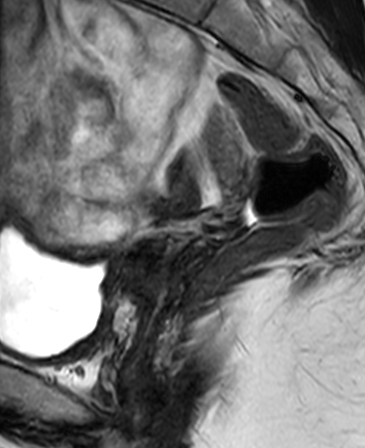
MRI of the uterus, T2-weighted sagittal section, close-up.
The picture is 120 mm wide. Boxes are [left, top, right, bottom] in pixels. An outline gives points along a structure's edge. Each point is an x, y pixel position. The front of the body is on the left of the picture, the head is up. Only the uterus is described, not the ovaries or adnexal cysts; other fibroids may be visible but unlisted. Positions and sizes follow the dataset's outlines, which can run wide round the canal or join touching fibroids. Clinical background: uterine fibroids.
The plane lies through the lateral part of the uterus.
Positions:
- Whole uterus (part 1): outline 173,234 201,246 202,254 198,261 174,271 158,293 143,302 136,298 127,283 125,255 139,240
- Whole uterus (part 2): outline 215,106 236,114 252,155 251,184 239,196 224,196 209,149 208,130